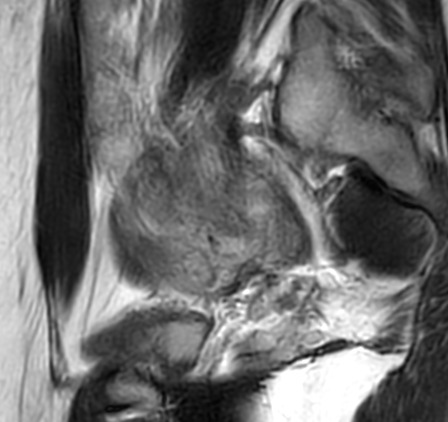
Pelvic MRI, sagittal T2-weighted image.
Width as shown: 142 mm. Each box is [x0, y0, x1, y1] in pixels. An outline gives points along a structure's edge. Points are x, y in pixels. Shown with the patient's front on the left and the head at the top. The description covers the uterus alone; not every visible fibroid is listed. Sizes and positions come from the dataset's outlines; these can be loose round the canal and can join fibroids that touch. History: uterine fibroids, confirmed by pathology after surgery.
The slice passes through the lateral part of the uterus.
The whole uterus is seen at outline 170,149 226,151 267,175 304,235 301,254 238,291 211,297 182,297 139,273 115,230 113,198 143,158.